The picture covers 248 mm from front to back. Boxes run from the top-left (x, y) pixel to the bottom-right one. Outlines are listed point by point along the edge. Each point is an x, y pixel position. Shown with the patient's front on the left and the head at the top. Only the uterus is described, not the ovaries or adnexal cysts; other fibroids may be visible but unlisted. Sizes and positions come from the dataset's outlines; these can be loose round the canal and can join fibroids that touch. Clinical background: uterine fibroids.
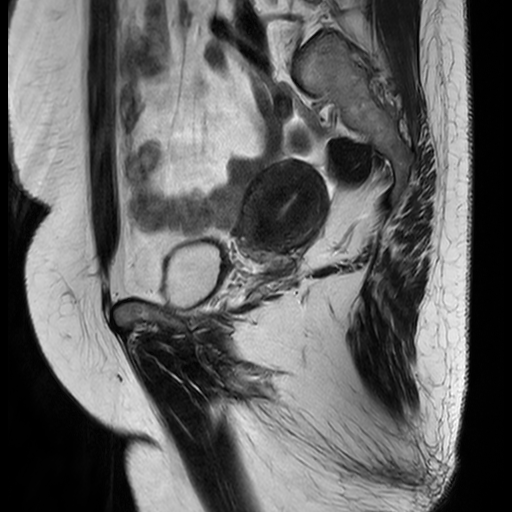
MRI of the uterus, sagittal T2 slice.
The slice passes through the myometrium, at the margin of the endometrial canal.
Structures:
- Uterus: outline 287,159 309,162 317,171 326,193 323,220 305,242 289,251 250,248 238,237 247,191 264,170
- Endometrium: outline 294,194 295,195 286,210 279,217 280,209